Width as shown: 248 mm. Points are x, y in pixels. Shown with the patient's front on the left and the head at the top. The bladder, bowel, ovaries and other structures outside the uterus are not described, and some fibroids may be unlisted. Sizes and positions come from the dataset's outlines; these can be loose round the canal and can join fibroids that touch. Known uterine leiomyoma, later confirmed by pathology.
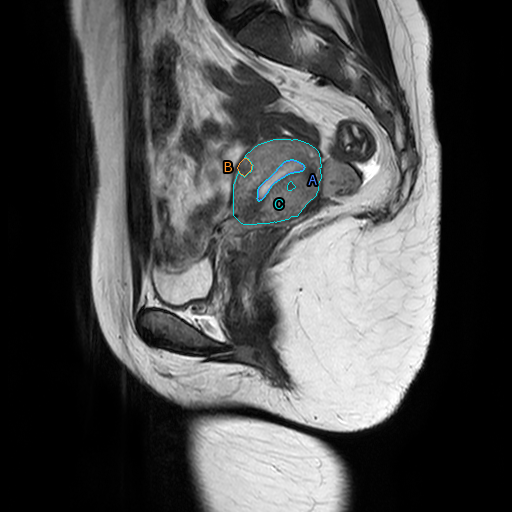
MRI of the female pelvis, sagittal T2-weighted image, with lettered outlines.
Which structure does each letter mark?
A: endometrial canal
B: fibroid 1
C: myometrium
The slice passes through the endometrial canal. At least two fibroids are seen. Fibroid 1 at (245, 166): 9 x 8 mm, intramural/subserosal, in the anterior body. Fibroid 2 at (290, 186): 4 x 4 mm, intramural, in the posterior body. Fibroid 1 bulges the serosal contour. Endometrial thickness is about 4 mm here.